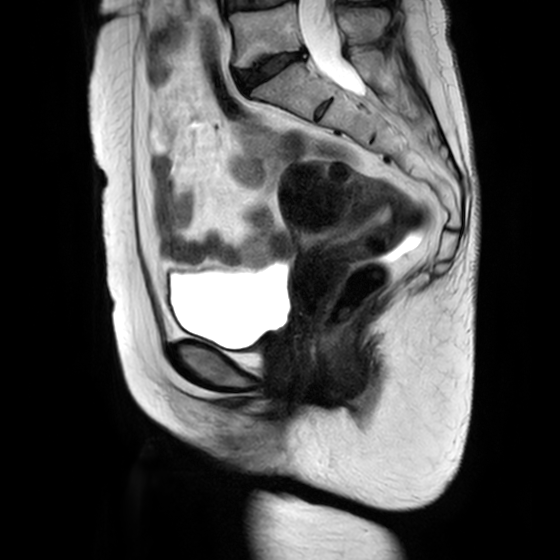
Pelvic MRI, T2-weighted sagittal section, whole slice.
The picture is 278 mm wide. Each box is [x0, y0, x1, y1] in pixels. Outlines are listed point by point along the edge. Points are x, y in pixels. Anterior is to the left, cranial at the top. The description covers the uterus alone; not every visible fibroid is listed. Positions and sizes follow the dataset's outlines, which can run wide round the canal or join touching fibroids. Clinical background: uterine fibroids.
Findings: Level: through the body of the uterus and its endometrium. At least three fibroids are seen. Fibroid 1: 4.1 x 3.6 cm, in the anterior isthmus. Fibroid 2: 1.3 x 1.1 cm, intramural/subserosal, in the posterior body. Fibroid 3: 1.0 x 0.9 cm, high in the posterior body, near the fundus. All are hypointense to the myometrium on T2.
On this image:
- Uterus with any fibroids: box [278, 163, 423, 312]
- Endometrium: outline 388,203 391,209 391,215 388,220 366,229 351,240 333,243 320,253 321,250 330,241 350,234 368,220 380,208
- Fibroid 1: box [278, 163, 349, 228]
- Fibroid 2: box [366, 234, 388, 255]
- Fibroid 3: box [405, 210, 421, 227]
Impression: Multiple uterine fibroids, the largest 4.1 x 3.6 cm in this plane.